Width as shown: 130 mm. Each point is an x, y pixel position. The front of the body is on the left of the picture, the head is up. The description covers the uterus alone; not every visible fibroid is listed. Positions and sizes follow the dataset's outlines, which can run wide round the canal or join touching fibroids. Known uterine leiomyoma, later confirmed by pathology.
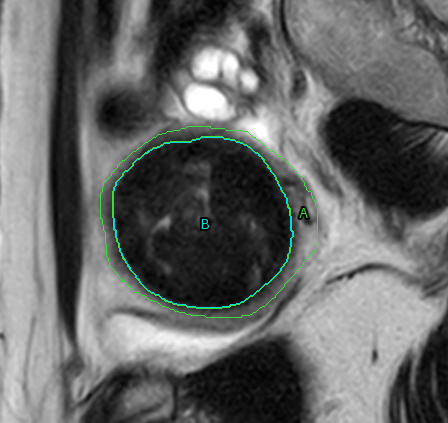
MRI of the female pelvis, T2-weighted sagittal section, with lettered outlines.
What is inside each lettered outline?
A: myometrium
B: fibroid
The plane lies through the lateral part of the uterus, away from the endometrium. There is a 5.5 x 5.1 cm intramural/subserosal fibroid. It is T2 hypointense to the myometrium.